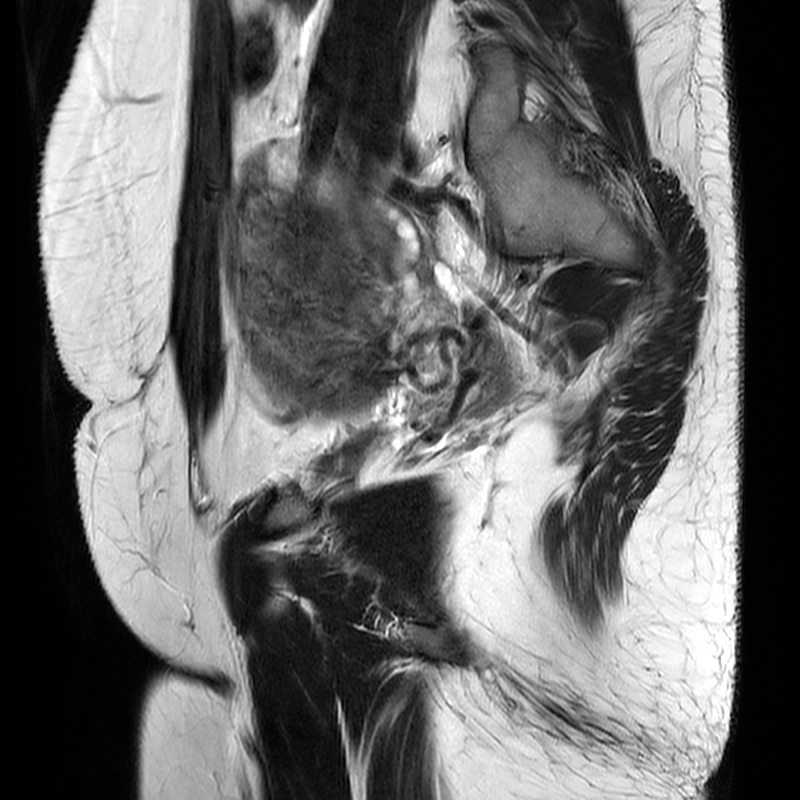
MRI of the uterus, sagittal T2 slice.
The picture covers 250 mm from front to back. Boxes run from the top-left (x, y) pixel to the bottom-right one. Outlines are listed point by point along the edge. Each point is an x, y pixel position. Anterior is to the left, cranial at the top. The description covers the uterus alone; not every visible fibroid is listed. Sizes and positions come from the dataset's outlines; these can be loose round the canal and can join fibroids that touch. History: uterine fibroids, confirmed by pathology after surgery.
Level: through the lateral part of the uterus, away from the endometrium.
[{"name": "uterus", "at": "box (224, 135) to (417, 418)"}]